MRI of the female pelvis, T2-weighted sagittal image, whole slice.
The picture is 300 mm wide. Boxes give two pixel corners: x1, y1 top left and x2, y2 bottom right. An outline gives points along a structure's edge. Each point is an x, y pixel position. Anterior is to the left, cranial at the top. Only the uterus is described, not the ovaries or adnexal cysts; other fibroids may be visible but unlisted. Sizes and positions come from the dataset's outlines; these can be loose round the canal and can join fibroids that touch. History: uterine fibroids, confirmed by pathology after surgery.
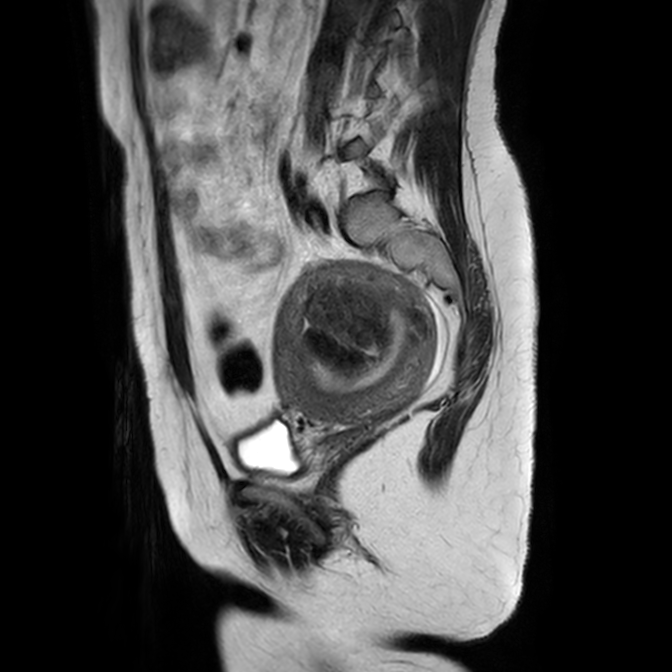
Findings: This image runs through the body of the uterus and its endometrium. There is a 4.6 x 4.2 cm submucosal myoma. It borders the endometrium but lies partly within the myometrium. It is T2 hypointense to the myometrium.
Impression: Submucosal uterine myoma, 4.6 x 4.2 cm in this plane.